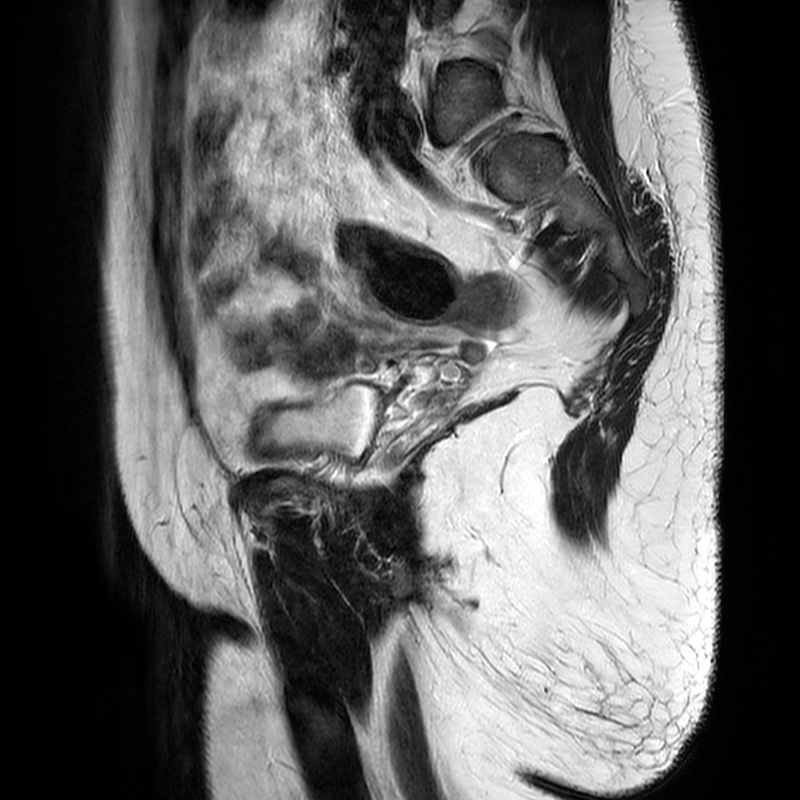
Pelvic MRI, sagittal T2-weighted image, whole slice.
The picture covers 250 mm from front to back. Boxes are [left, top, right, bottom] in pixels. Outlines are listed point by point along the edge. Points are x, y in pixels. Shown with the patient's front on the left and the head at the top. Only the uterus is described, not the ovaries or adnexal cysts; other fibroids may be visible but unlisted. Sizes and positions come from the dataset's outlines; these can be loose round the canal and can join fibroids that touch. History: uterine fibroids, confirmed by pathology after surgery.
Level: through fibroid tissue at the edge of the uterus. A leiomyoma measures 25 x 17 mm. It is larger on neighboring slices.
The leiomyoma lies at box [274, 312, 334, 376].